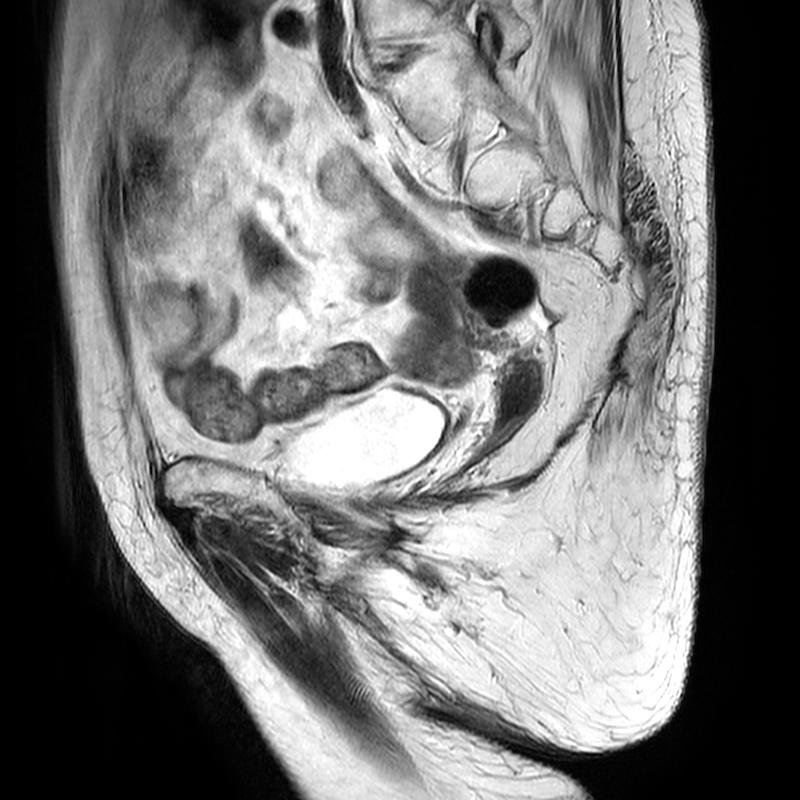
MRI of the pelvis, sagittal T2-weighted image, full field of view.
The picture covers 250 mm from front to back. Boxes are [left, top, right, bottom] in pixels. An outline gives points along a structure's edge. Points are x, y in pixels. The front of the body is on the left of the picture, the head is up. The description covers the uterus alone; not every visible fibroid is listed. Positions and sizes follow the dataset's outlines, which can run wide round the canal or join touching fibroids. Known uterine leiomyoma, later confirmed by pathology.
This image runs through the lateral part of the uterus, away from the endometrium. An intramural/subserosal myoma measures 22 x 22 mm. It is hypointense to the myometrium on T2.
The uterus with any fibroids occupies box [433, 254, 541, 418].
The myoma occupies box [466, 257, 534, 325].